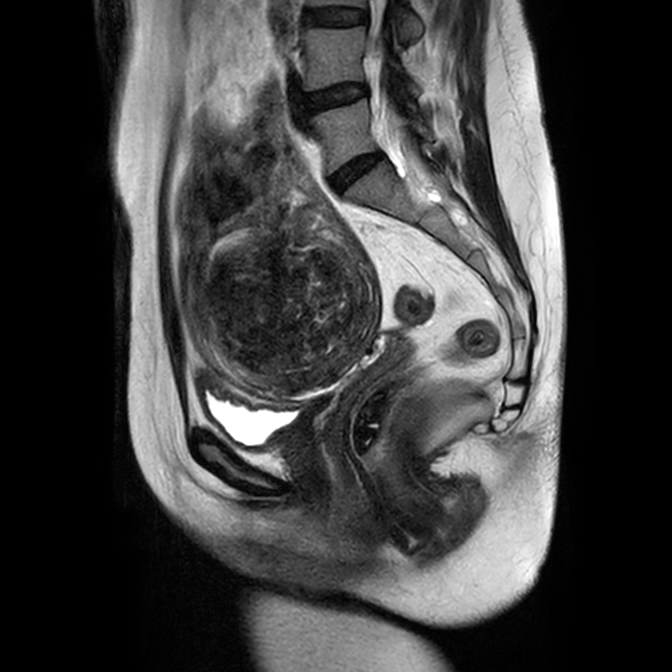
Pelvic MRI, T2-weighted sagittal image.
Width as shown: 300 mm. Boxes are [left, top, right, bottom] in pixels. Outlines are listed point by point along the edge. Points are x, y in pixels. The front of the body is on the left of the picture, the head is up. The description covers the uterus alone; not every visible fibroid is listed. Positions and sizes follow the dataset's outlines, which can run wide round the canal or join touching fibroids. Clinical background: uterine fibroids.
The slice passes through the lateral part of the uterus. This slice shows at least three leiomyomas. Leiomyoma 1 at (276, 304): 69 x 67 mm. Leiomyoma 2 at (220, 192): 26 x 24 mm, T2 hypointense to the myometrium. Leiomyoma 3 at (263, 158): 15 x 14 mm, intramural, T2 hypointense to the myometrium.